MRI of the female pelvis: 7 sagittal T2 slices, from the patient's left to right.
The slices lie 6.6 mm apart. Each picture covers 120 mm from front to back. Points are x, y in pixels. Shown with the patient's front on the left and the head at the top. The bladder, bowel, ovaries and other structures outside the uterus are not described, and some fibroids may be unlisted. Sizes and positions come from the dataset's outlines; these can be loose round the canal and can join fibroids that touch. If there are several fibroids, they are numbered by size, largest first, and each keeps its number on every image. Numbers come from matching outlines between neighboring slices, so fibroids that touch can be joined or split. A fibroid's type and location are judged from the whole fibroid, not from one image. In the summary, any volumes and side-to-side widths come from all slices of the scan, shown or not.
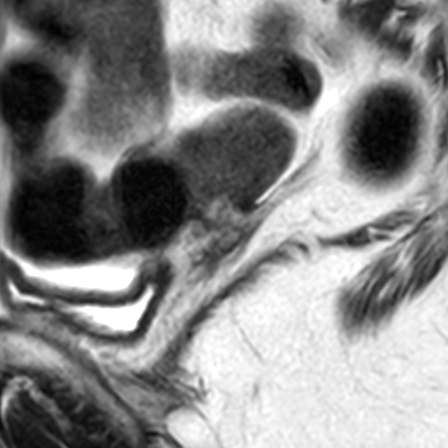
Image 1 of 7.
This image runs through the left lateral part of the uterus, away from the endometrium. At least one fibroid is seen. Fibroid 2 at (189, 139): 7 x 6 mm, intramural/subserosal. This slice cuts fibroid 2 off-center.
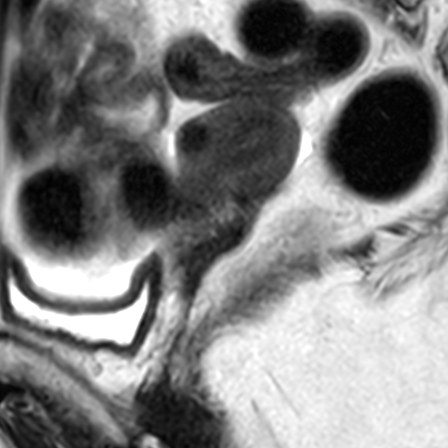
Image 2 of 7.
The plane lies through the myometrium, at the margin of the endometrial canal. One fibroid is recorded on this image. Fibroid 2 at (191, 136): 10 x 8 mm, intramural/subserosal, T2 hypointense to the myometrium.
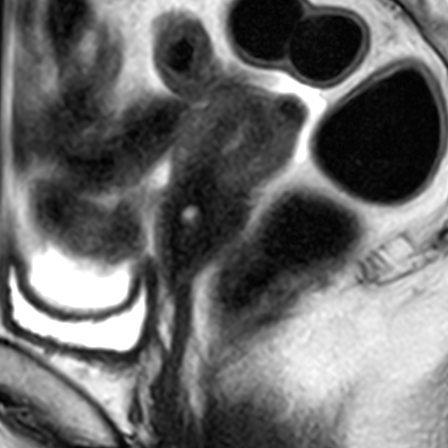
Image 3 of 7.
This image runs through the endocervical canal and the edge of the endometrial canal. One fibroid is recorded on this image. Fibroid 3 at (291, 108): 9 x 7 mm, subserosal. Fibroid 3 is mostly exophytic.
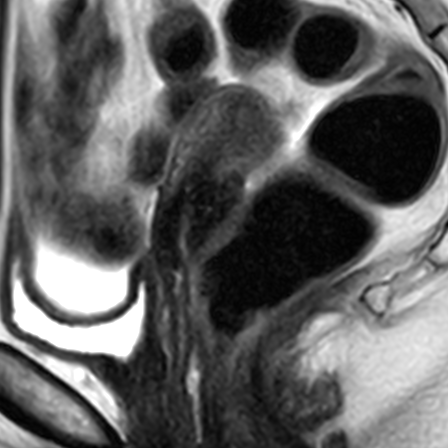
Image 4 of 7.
The plane lies through the cervix and its canal but beside the endometrium.
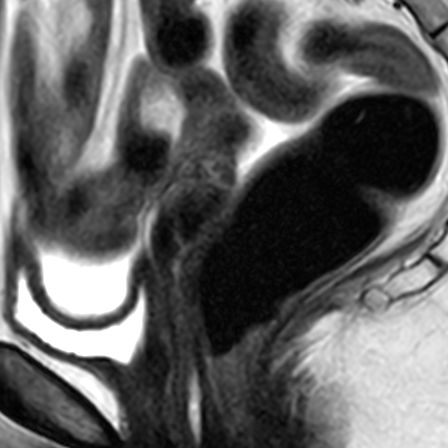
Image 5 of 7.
The slice passes through the cervix and its canal but beside the endometrium. At least one fibroid is seen. Fibroid 1 at (236, 130): 9 x 7 mm.
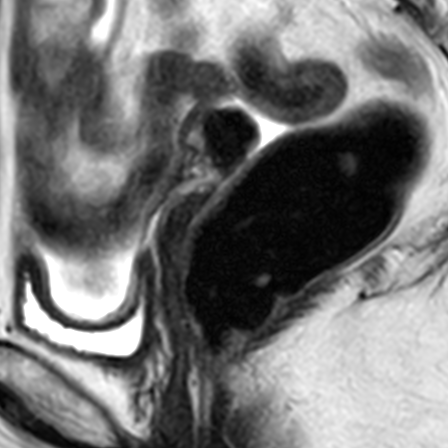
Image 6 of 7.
The slice passes through fibroid tissue at the edge of the uterus. One fibroid is recorded on this image. Fibroid 1 at (226, 134): 1.8 x 1.5 cm, T2 hypointense to the myometrium.
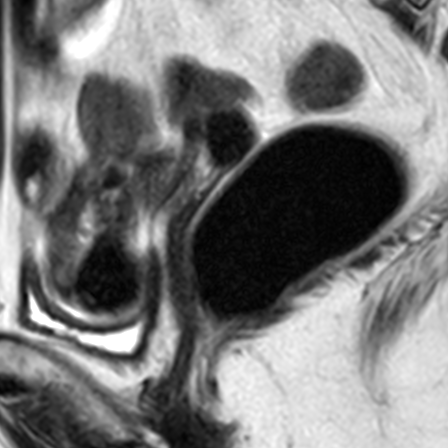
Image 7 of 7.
Level: through a fibroid, away from the endometrium. One fibroid is recorded on this image. Fibroid 1 at (228, 134): 1.6 x 1.4 cm, T2 hypointense to the myometrium.
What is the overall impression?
- There are at least three fibroids.
- Fibroid 1, the largest (image 6): 1.8 x 1.5 cm, T2 hypointense to the myometrium.
- Fibroid 2 (image 2): 10 x 8 mm, intramural/subserosal, T2 hypointense to the myometrium.
- Fibroid 3 (image 3): 9 x 7 mm, subserosal.